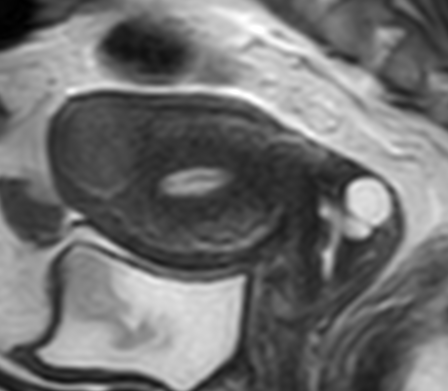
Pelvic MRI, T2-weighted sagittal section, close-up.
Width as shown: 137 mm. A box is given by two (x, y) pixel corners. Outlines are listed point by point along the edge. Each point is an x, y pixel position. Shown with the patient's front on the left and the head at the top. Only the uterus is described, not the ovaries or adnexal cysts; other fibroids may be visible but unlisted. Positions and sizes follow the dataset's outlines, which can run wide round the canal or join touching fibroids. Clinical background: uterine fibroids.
Findings: The slice passes through the endometrial and endocervical canals. Anteverted uterus. The uterus is 11.3 x 5.5 cm on this image, fibroids included. An intramural fibroid in the fundus measures 3.1 x 2.4 cm. There is a nabothian cyst of 1.6 cm.
Impression: Intramural uterine fibroid, 3.1 x 2.4 cm in this plane.